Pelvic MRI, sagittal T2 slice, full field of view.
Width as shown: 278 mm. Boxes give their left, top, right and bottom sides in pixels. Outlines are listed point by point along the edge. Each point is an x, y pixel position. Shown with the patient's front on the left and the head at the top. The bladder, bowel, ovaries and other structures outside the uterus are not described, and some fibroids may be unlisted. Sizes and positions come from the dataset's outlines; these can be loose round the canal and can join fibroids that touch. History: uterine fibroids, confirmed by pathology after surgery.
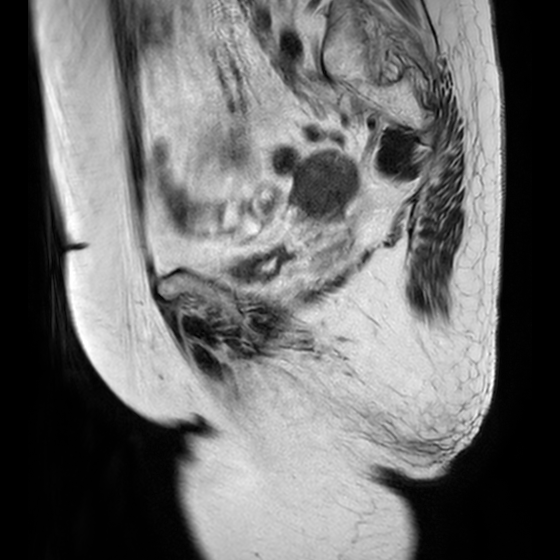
The slice passes through the lateral part of the uterus.
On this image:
- Whole uterus: outline (324, 149) (348, 153) (357, 175) (357, 188) (353, 196) (327, 220) (314, 217) (289, 200) (294, 176) (302, 162)